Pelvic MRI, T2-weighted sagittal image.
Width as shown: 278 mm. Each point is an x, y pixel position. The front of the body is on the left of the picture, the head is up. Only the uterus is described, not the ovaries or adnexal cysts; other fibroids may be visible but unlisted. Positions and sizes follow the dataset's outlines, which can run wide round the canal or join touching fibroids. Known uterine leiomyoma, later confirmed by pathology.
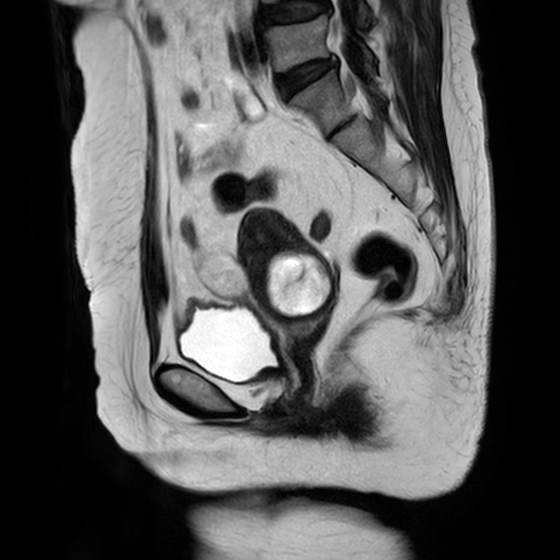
The slice passes through the lateral part of the uterus, away from the endometrium. There is a 35 x 33 mm intramural/subserosal leiomyoma.
Myometrium: (264, 232).
The leiomyoma is seen at (297, 284).